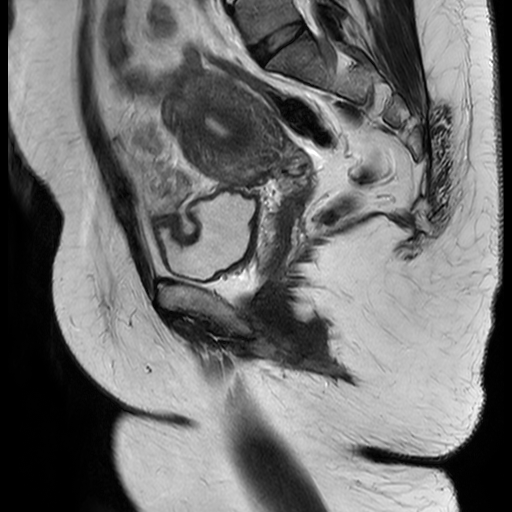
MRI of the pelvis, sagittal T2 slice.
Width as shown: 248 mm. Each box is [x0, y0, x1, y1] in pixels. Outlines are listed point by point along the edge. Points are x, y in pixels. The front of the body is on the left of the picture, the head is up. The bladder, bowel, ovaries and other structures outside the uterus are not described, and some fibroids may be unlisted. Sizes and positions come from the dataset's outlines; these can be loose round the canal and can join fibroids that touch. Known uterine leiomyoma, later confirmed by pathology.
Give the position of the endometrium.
Box [206, 118, 226, 134].
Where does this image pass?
Level: through the endometrial canal.